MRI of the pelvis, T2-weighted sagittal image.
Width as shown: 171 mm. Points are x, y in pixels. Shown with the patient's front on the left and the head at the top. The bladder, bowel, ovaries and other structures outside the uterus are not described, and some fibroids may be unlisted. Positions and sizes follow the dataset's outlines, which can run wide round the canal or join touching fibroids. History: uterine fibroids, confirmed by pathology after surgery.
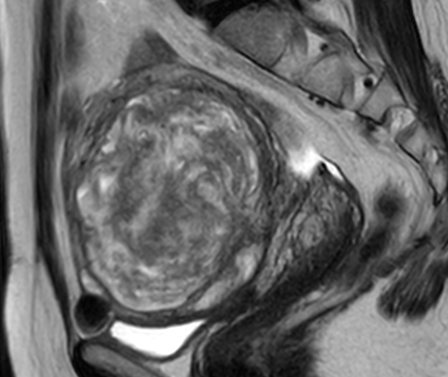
The slice passes through the lateral part of the uterus. There is a 102 x 76 mm intramural/subserosal myoma. It has heterogeneous T2 signal.